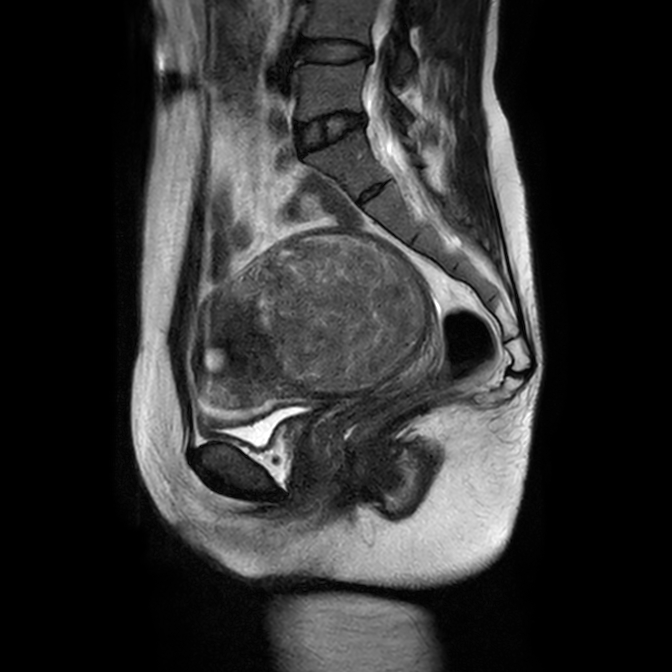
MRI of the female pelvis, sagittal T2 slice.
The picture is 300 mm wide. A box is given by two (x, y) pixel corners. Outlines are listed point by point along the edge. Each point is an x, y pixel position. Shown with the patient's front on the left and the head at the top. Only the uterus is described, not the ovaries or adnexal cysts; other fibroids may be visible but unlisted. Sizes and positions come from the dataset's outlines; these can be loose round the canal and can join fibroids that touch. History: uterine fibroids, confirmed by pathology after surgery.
The plane lies through the uterine canal. A fibroid measures 7.4 x 6.8 cm.
The uterus with any fibroids lies at box (190, 230)-(436, 411).
The uterine canal occupies box (200, 347)-(229, 371).
The fibroid lies at box (262, 237)-(423, 389).